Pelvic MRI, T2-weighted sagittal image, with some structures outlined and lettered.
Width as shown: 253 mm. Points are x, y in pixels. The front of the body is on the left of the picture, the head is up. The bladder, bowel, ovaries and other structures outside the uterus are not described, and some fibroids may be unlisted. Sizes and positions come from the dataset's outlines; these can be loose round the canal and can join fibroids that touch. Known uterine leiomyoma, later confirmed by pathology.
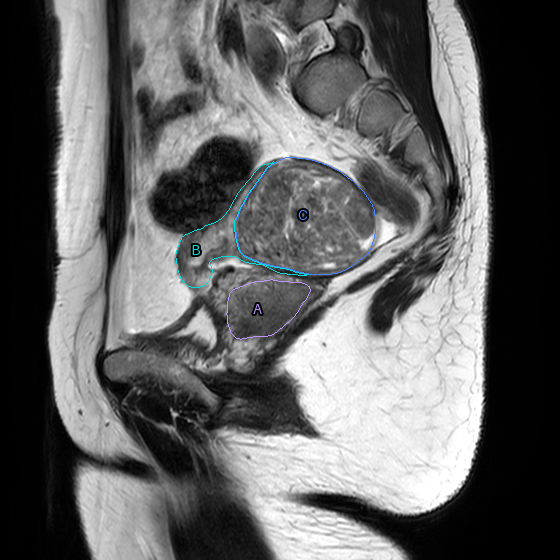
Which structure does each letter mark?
A: myometrium
B: myometrium
C: fibroid
The slice passes through the lateral part of the uterus. A 64 x 56 mm fibroid is seen. It is about isointense to the myometrium on T2.